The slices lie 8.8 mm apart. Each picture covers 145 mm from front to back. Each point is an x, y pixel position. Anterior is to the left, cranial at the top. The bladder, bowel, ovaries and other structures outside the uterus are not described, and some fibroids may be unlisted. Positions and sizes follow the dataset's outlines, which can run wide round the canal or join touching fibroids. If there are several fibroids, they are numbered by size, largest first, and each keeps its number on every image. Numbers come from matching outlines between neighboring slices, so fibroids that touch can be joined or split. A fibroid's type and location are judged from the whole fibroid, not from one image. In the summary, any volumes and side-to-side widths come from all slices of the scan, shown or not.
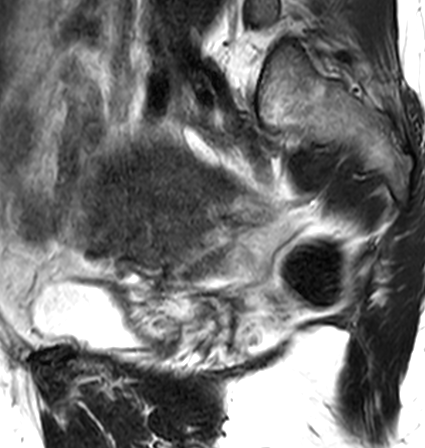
MRI of the pelvis: 9 sagittal T2 slices, from the patient's right to left.
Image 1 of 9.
This image runs through the right lateral part of the uterus.
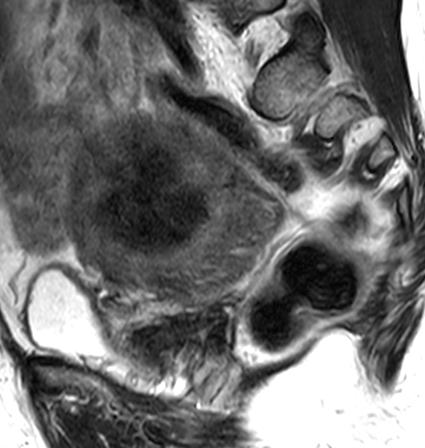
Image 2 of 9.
The slice passes through the right lateral part of the uterus. At least one myoma is seen. Myoma 1 at (144, 212): 4.1 x 3.8 cm, intramural, in the anterior uterine body.
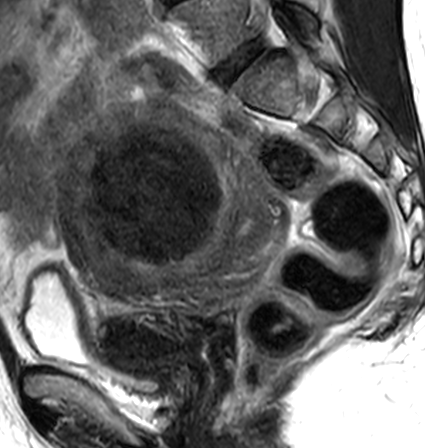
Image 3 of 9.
This image runs through the edge of the endometrial canal. One myoma is recorded on this image. Myoma 1 at (155, 195): 4.9 x 4.7 cm, intramural, in the anterior body.
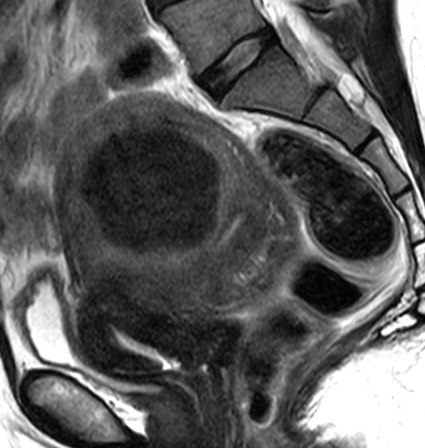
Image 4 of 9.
The plane lies through the endocervical canal and the edge of the endometrial canal. At least one myoma is seen. Myoma 1 at (154, 193): 4.9 x 4.6 cm, intramural, in the anterior uterine body. There are nabothian cysts, up to 4 mm.
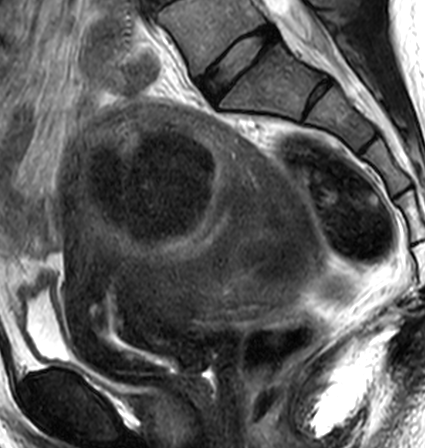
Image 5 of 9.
The slice passes through the endometrial and endocervical canals. Two myomas are recorded on this image. Myoma 1 at (148, 190): 5.1 x 4.3 cm, intramural, in the anterior body. Myoma 2 at (273, 261): 2.6 x 1.5 cm, T2 hypointense to the myometrium. A 2 mm nabothian cyst is seen.
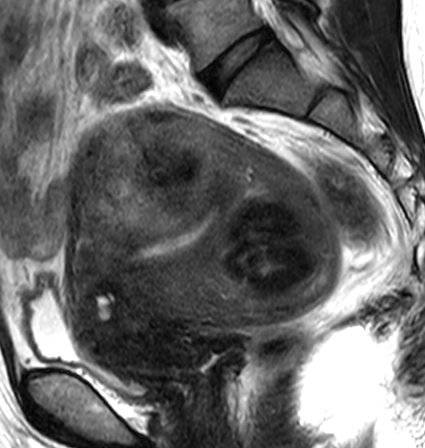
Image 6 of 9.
Level: through the body of the uterus and its endometrium. Two myomas are recorded on this image. Myoma 1 at (168, 173): 2.5 x 2.4 cm, in the anterior uterine body. Myoma 2 at (268, 251): 3.5 x 3.4 cm, intramural, T2 hypointense to the myometrium. The endometrium is about 3 mm thick on this image. At least three nabothian cysts are seen, the largest 4 mm.
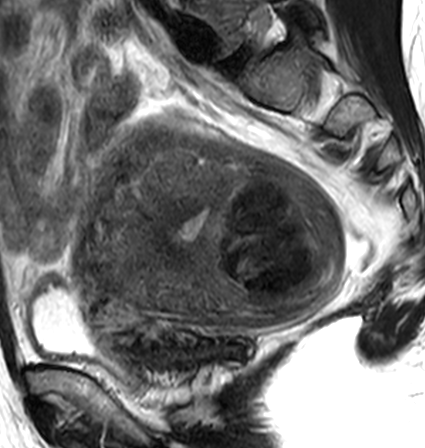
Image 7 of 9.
This image runs through the body of the uterus and its endometrium. At least one myoma is seen. Myoma 2 at (267, 247): 4.4 x 3.6 cm, intramural, T2 hypointense to the myometrium. Myoma 2 lies 7 mm from the endometrium.
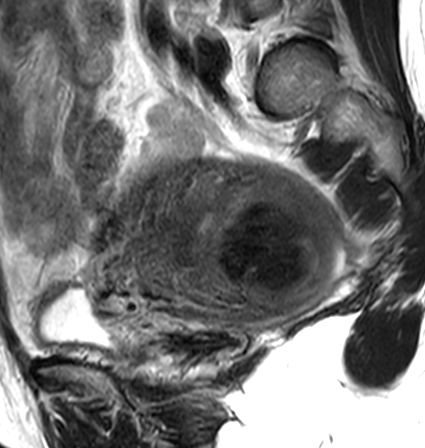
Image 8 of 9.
This image runs through the left lateral part of the uterus. One myoma is recorded on this image. Myoma 2 at (260, 239): 3.2 x 2.9 cm, intramural, T2 hypointense to the myometrium.
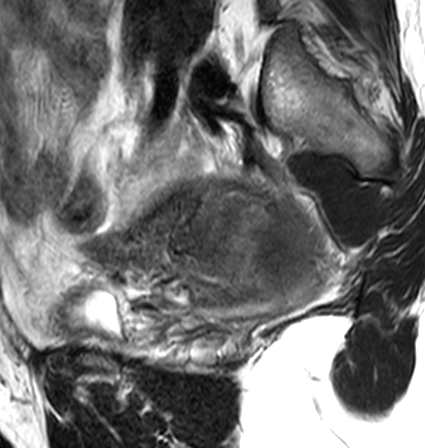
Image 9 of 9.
The plane lies through the left lateral part of the uterus, away from the endometrium.
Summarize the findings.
- Retroverted uterus.
- With any fibroids the uterus measures about 10.0 x 9.4 x 8.4 cm (two sagittal diameters x width) and 370 mL.
- At least two myomas are recorded.
- Myoma 1, the largest (image 3): 4.9 x 4.7 x 4.4 cm, intramural, in the anterior body.
- Myoma 2 (image 7): 4.4 x 3.6 x 3.5 cm, intramural, T2 hypointense to the myometrium.
- The myomas together take up about 82 mL.
- Nabothian cysts are present, up to 4 mm.